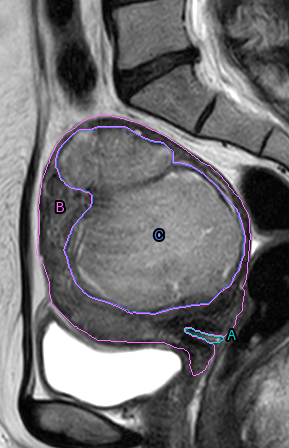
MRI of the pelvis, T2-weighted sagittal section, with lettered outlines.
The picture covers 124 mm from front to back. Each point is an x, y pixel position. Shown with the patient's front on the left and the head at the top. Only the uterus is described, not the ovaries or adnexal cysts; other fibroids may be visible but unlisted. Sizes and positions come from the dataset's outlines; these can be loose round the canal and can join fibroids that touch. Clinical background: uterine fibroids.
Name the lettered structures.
A: endocervical canal
B: myometrium and cervical stroma
C: myoma
This image runs through the endocervical canal, with the endometrium out of plane. A myoma measures 94 x 72 mm. It is of intermediate signal on T2.